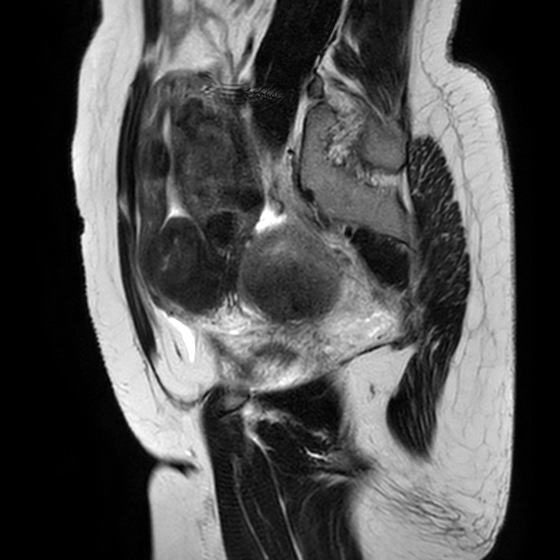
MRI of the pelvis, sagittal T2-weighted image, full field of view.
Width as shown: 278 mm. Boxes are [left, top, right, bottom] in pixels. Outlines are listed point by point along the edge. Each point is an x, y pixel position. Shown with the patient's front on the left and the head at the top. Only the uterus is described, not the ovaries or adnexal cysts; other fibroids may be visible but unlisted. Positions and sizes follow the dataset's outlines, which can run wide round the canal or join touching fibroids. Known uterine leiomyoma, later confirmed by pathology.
The plane lies through the body of the uterus and its endometrium. This slice shows at least five fibroids. Fibroid 1: 4.9 x 3.6 cm, transmural (submucosal/subserosal). Fibroid 2: 2.1 x 1.8 cm, transmural (submucosal/subserosal). Fibroid 3: 1.9 x 1.8 cm, in the posterior uterine body. Fibroid 4: 2.1 x 1.2 cm, at the posterior fundus. Fibroid 5: 1.2 x 1.1 cm, intramural, reaching the serosa. All are hypointense to the myometrium on T2.
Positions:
- Whole uterus: box [136, 71, 261, 316]
- Endometrial canal: outline 167,110 169,114 171,148 174,162 174,182 182,194 183,209 199,225 205,238 189,219 182,216 170,216 166,220 163,229 160,231 168,210 167,173 171,165 169,147 161,132 162,122
- Fibroid 1: box [150, 217, 225, 310]
- Fibroid 2: box [137, 139, 170, 178]
- Fibroid 3: box [209, 211, 241, 245]
- Fibroid 4: box [177, 96, 201, 136]
- Fibroid 5: box [241, 187, 261, 209]